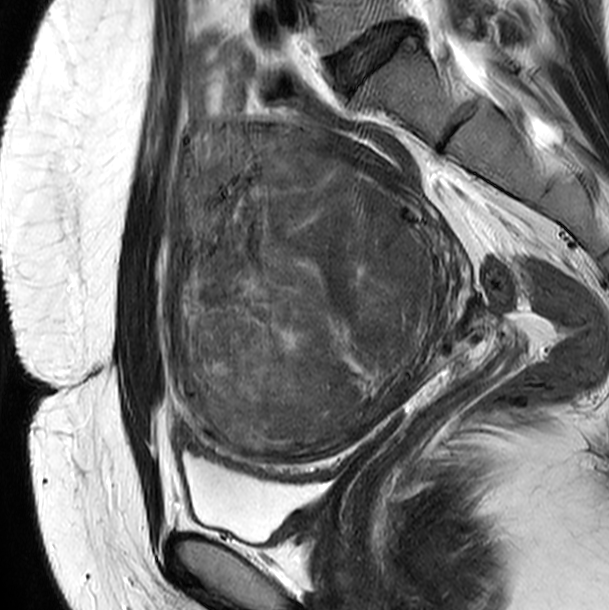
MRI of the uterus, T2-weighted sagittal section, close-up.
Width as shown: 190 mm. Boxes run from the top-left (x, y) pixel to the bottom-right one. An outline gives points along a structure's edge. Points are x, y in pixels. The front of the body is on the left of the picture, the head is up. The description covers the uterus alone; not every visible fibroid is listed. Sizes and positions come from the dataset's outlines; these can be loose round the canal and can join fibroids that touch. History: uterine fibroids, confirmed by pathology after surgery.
The slice passes through the lateral part of the uterus. A 9.6 x 8.1 cm intramural/subserosal myoma is seen. It lies mostly within the myometrium and has a subserosal part. It is T2 isointense to the myometrium.
The uterus lies at box (164, 112) to (457, 462).
Myoma: box (174, 152) to (436, 455).